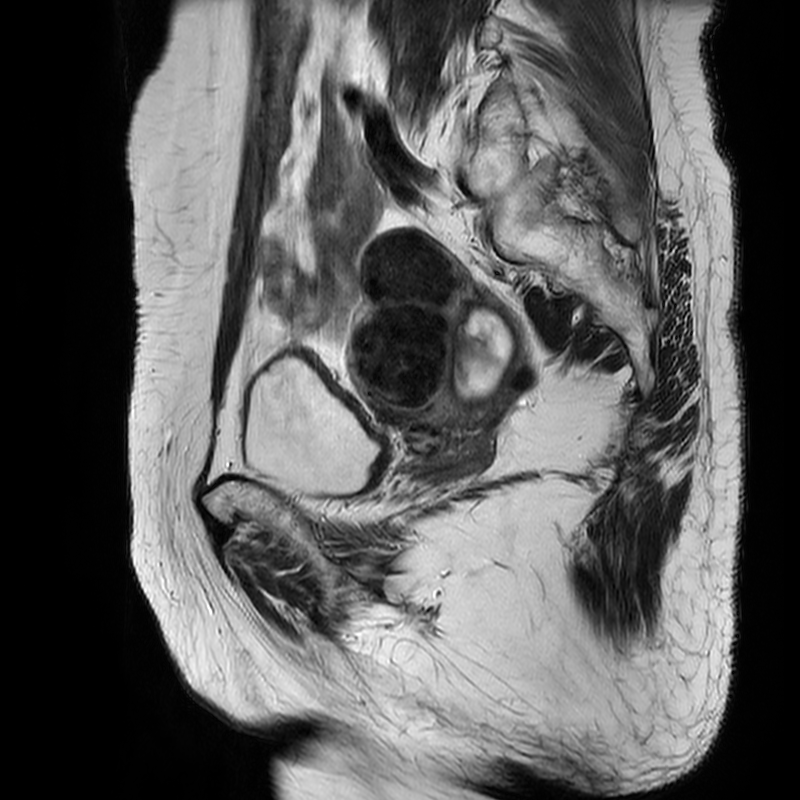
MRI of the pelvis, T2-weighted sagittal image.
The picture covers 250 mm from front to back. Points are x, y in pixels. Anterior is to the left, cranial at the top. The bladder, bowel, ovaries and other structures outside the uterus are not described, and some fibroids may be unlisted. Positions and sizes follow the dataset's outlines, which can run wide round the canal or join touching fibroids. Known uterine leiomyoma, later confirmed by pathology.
The slice passes through the endometrial canal. Three fibroids are recorded on this image. Fibroid 1: 3.3 x 3.2 cm, low in the anterior body, near the isthmus, T2 hypointense to the myometrium. Fibroid 2: 3.2 x 2.7 cm, intramural/subserosal, at the anterior fundus, T2 hypointense to the myometrium. Fibroid 3: 8 x 6 mm, intramural/subserosal, in the posterior uterine body. Endometrial thickness is about 9 mm here.
The myometrium lies at (441, 416).
The endometrium lies at (483, 344).
Fibroid 1 lies at (399, 353).
Fibroid 2: (404, 264).
Fibroid 3: (524, 380).